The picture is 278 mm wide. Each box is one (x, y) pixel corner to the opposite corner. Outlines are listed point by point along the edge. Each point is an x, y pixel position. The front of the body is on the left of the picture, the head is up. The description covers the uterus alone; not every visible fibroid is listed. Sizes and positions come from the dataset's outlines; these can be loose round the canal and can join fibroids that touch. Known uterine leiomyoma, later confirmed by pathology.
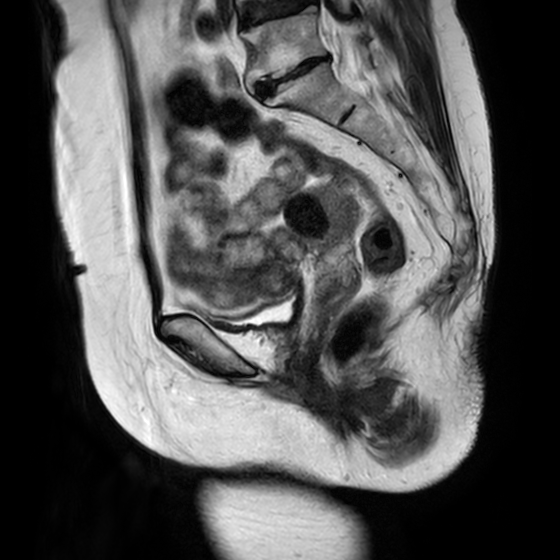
Pelvic MRI, sagittal T2 slice.
The slice passes through the lateral part of the uterus. An intramural/subserosal fibroid measures 26 x 20 mm. It lies mostly within the myometrium and has a subserosal part. It is T2 hypointense to the myometrium.
[{"name": "uterus", "at": "box (285, 187) to (357, 302)"}, {"name": "fibroid", "at": "box (285, 193) to (328, 239)"}]